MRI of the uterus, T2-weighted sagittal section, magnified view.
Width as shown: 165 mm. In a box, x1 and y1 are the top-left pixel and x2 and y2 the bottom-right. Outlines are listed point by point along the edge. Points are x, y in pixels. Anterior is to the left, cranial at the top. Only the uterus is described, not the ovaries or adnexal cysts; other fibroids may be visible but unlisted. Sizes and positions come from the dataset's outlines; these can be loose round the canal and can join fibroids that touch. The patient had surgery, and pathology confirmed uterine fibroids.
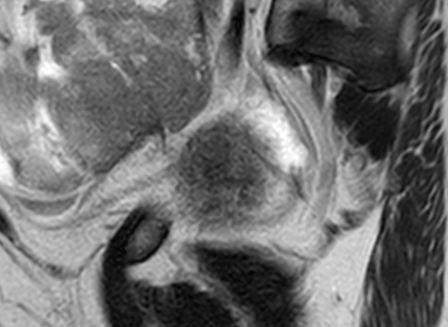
This image runs through the lateral part of the uterus.
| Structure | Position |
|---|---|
| whole uterus | outline 226,114 264,123 271,130 279,144 280,175 270,197 253,214 228,224 201,221 181,202 179,155 196,133 |